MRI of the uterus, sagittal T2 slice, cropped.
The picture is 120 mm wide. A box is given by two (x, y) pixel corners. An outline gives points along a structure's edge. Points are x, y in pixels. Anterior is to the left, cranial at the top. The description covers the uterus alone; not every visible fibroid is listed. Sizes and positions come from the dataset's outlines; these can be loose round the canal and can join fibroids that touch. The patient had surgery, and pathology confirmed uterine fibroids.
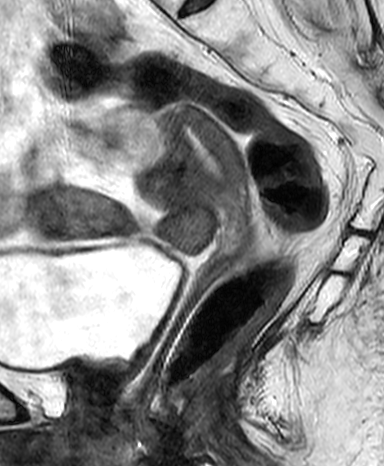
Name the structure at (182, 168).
Myoma.
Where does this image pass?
The plane lies through the endometrial canal.
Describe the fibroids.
There is a 5 x 3 mm myoma in the anterior body at (182, 168). It is larger on neighboring slices.
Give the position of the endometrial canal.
Outline (186, 127) (202, 141) (216, 161) (222, 174) (222, 179) (217, 184) (201, 169) (195, 146) (188, 136).